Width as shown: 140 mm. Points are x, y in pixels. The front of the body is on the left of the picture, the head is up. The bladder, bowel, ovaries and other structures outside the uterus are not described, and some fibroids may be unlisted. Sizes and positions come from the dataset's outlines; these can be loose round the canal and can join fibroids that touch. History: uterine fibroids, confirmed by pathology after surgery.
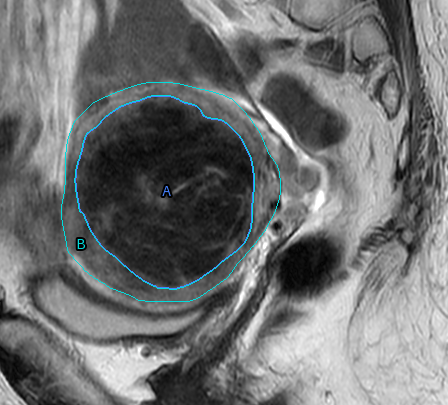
MRI of the female pelvis, T2-weighted sagittal image, with lettered outlines.
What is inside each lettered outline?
A: leiomyoma
B: myometrium
The plane lies through the lateral part of the uterus. There is a 6.1 x 5.6 cm leiomyoma. It is T2 hypointense to the myometrium.